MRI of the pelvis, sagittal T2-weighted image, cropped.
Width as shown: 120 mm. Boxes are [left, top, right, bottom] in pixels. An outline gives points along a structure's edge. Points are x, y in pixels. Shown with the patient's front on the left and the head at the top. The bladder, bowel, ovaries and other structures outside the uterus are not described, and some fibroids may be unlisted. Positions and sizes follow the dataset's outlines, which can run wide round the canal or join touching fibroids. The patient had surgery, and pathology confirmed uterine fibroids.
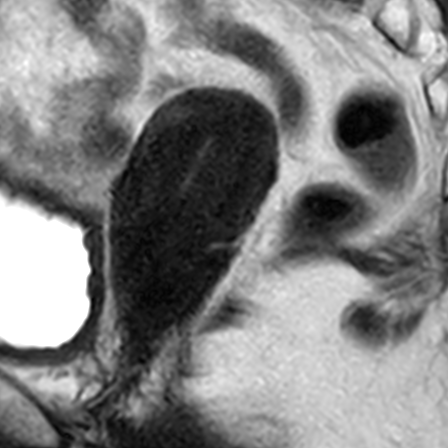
The slice passes through the edge of the endometrial canal. There is a 10 x 7 mm intramural/subserosal myoma low in the anterior body, near the isthmus. It lies mostly within the myometrium and has a subserosal part.
The uterus is seen at outline 192,87 237,89 264,104 277,124 277,174 234,240 227,272 177,327 150,347 135,345 124,340 110,289 110,190 157,109.
The endometrial canal lies at outline 209,140 210,140 204,149 204,152 194,169 194,174 190,180 184,187 184,182 194,167 199,150.
The myoma occupies box [112, 187, 137, 216].